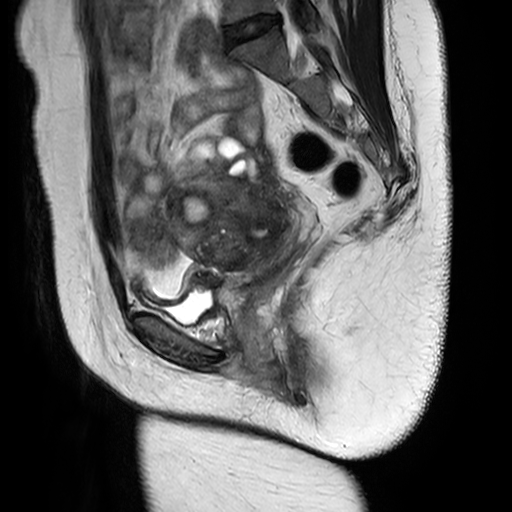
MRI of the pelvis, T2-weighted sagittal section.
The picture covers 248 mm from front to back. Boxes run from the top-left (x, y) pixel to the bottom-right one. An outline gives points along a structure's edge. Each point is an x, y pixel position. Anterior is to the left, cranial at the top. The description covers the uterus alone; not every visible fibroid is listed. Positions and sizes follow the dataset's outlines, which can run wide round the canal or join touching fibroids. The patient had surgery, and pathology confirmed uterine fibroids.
Level: through the endometrial canal. Two fibroids are recorded on this image. Fibroid 1 at (222, 252): 3.0 x 1.8 cm, intramural/subserosal, in the anterior body just above the isthmus, T2 isointense to the myometrium. Fibroid 2 at (171, 203): 8 x 5 mm, intramural/subserosal, at the anterior fundus.